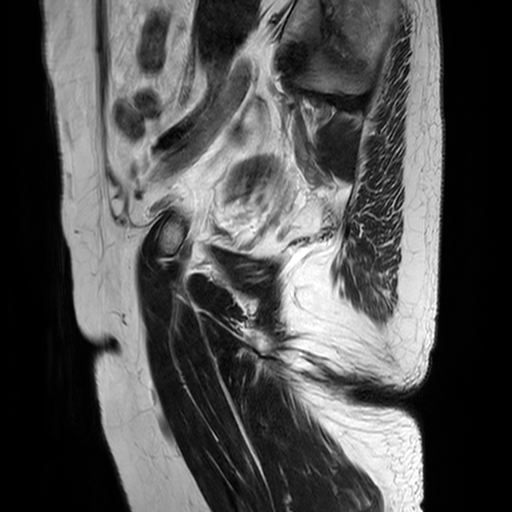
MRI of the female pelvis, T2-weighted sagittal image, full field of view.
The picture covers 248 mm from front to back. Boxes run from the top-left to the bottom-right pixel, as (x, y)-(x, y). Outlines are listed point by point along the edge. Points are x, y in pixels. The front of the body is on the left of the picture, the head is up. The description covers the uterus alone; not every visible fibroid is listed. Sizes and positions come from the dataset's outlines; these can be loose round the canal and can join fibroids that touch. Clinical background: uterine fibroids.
Level: through fibroid tissue at the edge of the uterus. There is a 35 x 17 mm fibroid. It is larger on neighboring slices. It is heterogeneous on T2, with areas of lower and higher signal.
[{"name": "fibroid", "at": "outline (263, 155) (273, 155) (278, 159) (279, 167) (274, 175) (258, 187) (246, 190) (227, 200) (221, 200) (220, 193) (231, 167) (240, 161)"}]